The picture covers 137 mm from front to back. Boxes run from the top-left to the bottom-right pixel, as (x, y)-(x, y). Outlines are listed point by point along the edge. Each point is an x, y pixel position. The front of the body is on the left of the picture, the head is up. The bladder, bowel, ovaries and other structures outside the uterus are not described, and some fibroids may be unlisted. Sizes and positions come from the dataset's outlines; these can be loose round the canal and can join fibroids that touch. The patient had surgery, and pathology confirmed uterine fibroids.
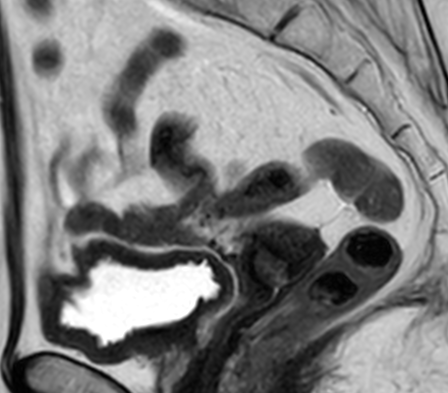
Pelvic MRI, sagittal T2 slice, close-up.
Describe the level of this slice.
Level: through the cervix, with little or none of the uterine body in plane.
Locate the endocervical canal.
Box (256, 244)-(285, 289).